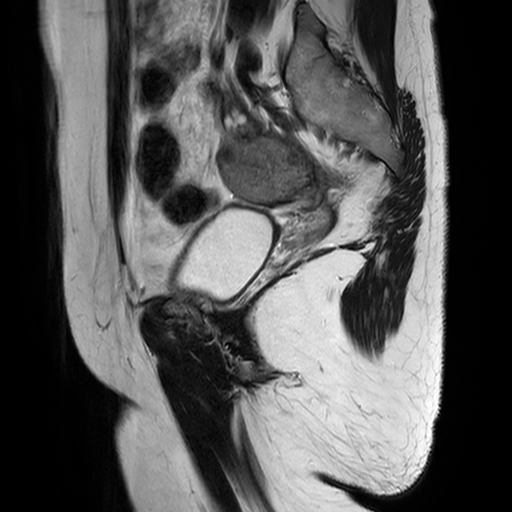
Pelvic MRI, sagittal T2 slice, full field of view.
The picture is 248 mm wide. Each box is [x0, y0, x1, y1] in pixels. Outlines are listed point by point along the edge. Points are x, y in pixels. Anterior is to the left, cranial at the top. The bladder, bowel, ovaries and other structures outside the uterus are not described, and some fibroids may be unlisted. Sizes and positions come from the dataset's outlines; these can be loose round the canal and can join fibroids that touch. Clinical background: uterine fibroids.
This image runs through the lateral part of the uterus, away from the endometrium. An intramural/subserosal myoma measures 8 x 7 mm. It bulges the serosal contour.
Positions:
- Whole uterus: box [216, 135, 316, 205]
- Myoma: box [219, 147, 234, 162]